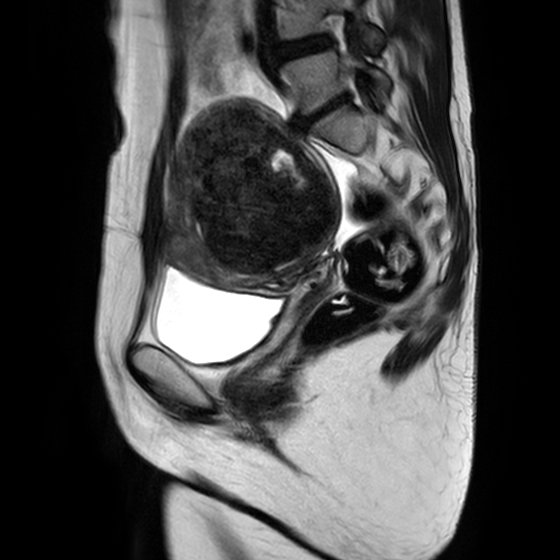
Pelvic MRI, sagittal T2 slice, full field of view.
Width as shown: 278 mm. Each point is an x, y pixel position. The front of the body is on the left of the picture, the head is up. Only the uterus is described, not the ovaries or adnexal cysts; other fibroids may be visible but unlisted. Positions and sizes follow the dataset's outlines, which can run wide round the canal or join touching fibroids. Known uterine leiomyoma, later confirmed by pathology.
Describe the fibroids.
An intramural fibroid measures 84 x 71 mm. It lies within the myometrium and reaches the serosal surface. It is hypointense to the myometrium on T2.
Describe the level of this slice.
Level: through the lateral part of the uterus, away from the endometrium.
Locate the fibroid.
(259, 201).